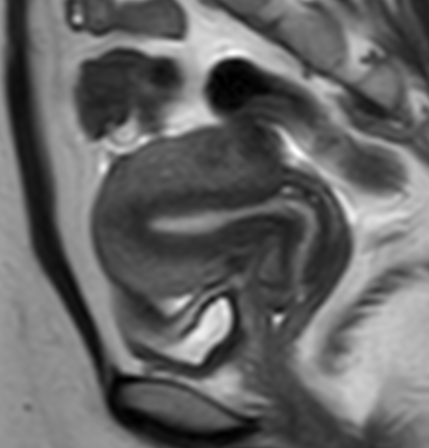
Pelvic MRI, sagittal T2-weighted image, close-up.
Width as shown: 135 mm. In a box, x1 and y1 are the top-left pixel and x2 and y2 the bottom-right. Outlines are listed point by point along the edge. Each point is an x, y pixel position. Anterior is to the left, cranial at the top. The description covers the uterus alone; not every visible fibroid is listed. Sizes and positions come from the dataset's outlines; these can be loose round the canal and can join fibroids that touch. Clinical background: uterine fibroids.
The plane lies along the endocervical canal and up the endometrial canal. The uterus lies anteverted. The uterus is 7.9 x 6.0 cm on this image, leiomyomas included. Two leiomyomas are recorded on this image. Leiomyoma 1: 2.6 x 2.3 cm, intramural/subserosal, low in the posterior body, near the isthmus. Leiomyoma 2: 7 x 6 mm, intramural/subserosal, in the anterior body. There is a nabothian cyst of 3 mm.
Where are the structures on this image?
The uterus with any fibroids occupies box x1=91 y1=118 x2=342 y2=309.
The endometrial and endocervical canal is seen at outline 289,183 299,186 303,200 315,212 318,219 315,234 301,265 303,291 294,291 291,282 291,258 303,231 303,222 299,217 265,212 243,214 214,231 202,234 157,234 150,229 147,222 157,212 222,210 263,202.
Leiomyoma 1: box x1=204 y1=118 x2=278 y2=189.
Leiomyoma 2: box x1=223 y1=255 x2=244 y2=270.
Nabothian cyst: box x1=283 y1=187 x2=292 y2=194.